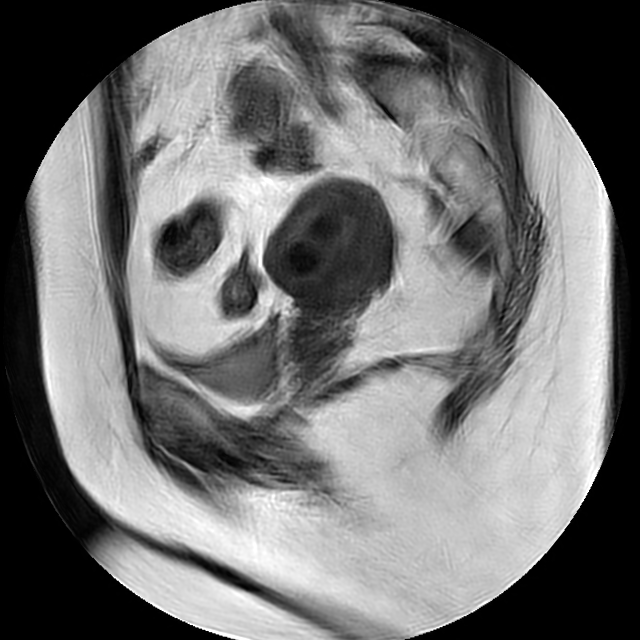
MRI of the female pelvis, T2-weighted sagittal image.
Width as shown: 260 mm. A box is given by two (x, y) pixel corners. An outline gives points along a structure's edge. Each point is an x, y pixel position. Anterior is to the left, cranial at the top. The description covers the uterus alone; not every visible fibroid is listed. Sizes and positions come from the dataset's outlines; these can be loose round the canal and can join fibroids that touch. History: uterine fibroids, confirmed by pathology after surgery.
The plane lies through the myometrium beside the endometrial canal. Two fibroids are recorded on this image. Fibroid 1: 1.7 x 1.4 cm, intramural. Fibroid 2: 1.4 x 1.1 cm, intramural. Both are T2 hypointense to the myometrium.
The whole uterus occupies box (264, 177)-(392, 306).
Fibroid 1 is seen at box (284, 241)-(322, 274).
Fibroid 2: box (310, 211)-(340, 238).